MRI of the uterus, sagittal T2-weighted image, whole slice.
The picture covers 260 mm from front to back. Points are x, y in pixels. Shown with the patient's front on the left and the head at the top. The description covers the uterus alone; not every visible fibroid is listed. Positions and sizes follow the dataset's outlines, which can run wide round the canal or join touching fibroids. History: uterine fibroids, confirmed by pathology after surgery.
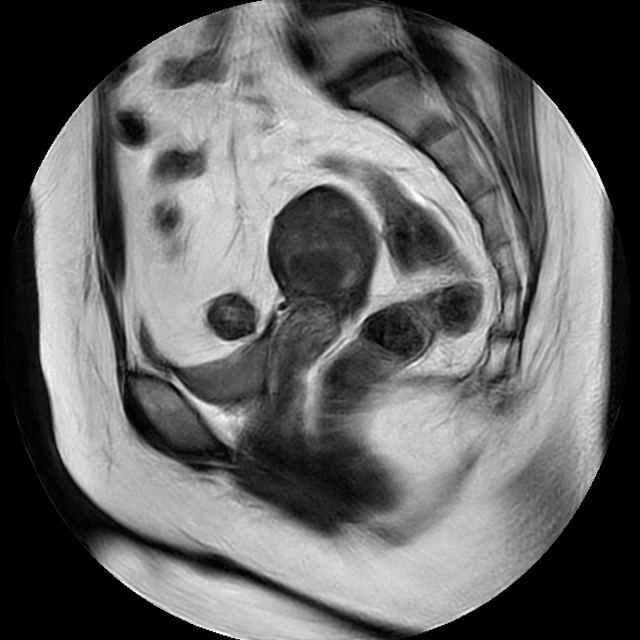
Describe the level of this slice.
This image runs through the lateral part of the uterus, away from the endometrium.
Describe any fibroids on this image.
There is a 2.2 x 1.8 cm leiomyoma at (316, 270). It is larger on neighboring slices.
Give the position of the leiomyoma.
(316, 270).